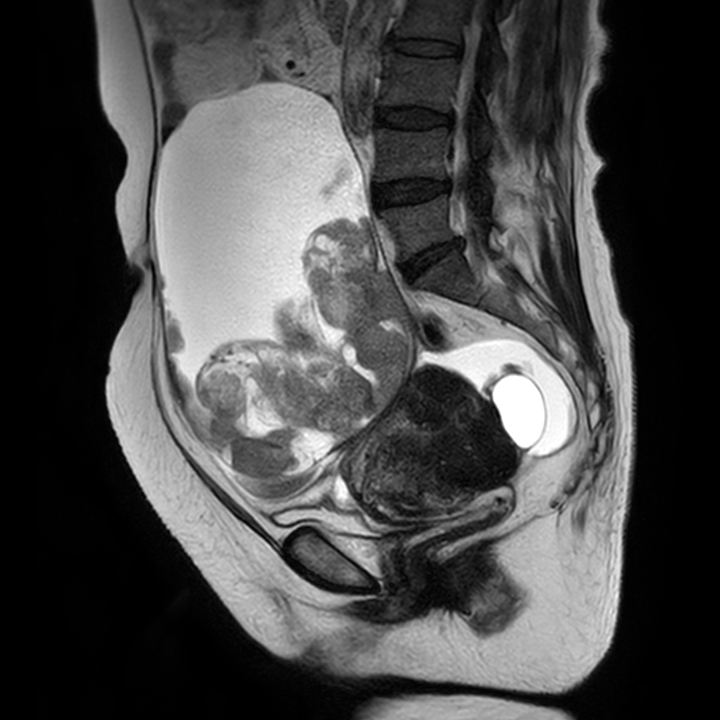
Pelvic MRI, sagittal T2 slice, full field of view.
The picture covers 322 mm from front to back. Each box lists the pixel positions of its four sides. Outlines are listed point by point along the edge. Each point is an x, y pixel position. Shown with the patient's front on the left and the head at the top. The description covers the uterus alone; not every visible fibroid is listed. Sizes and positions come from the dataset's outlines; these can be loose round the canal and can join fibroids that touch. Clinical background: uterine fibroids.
The plane lies through the isthmus, with most of the endometrium out of plane. Two fibroids are recorded on this image. Fibroid 1: 36 x 29 mm, T2 hypointense to the myometrium. Fibroid 2: 34 x 31 mm, intramural/subserosal.
Uterus with any fibroids: outline (431, 365) (457, 369) (494, 404) (514, 450) (515, 470) (503, 485) (479, 489) (467, 506) (453, 512) (414, 524) (381, 522) (367, 516) (346, 490) (338, 467) (355, 439) (400, 403) (410, 377).
The canal at the isthmus is seen at box left=401, top=503, right=417, bottom=508.
Fibroid 1 occupies outline (474, 425) (487, 427) (513, 447) (515, 470) (499, 487) (480, 489) (457, 485) (439, 464) (441, 445) (455, 432).
Fibroid 2 lies at outline (431, 365) (453, 367) (464, 376) (465, 397) (472, 401) (474, 408) (466, 421) (460, 423) (457, 414) (447, 426) (426, 430) (404, 415) (400, 396) (405, 384) (417, 370).